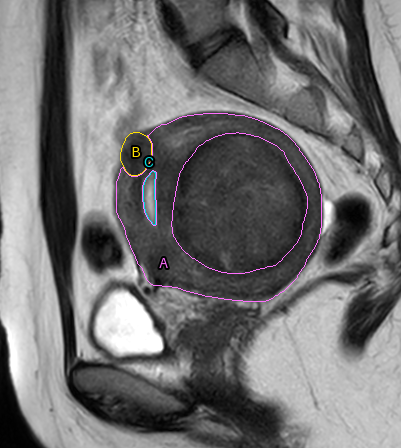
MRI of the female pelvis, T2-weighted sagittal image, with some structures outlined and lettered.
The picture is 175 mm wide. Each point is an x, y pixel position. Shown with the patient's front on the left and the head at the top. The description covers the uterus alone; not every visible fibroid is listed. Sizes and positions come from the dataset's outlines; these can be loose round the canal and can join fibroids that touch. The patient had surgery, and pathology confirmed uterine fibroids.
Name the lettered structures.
A: myometrium
B: fibroid 2
C: endometrial canal
This image runs through the body of the uterus and its endometrium. Two fibroids are recorded on this image. Fibroid 1 at (240, 207): 6.2 x 6.0 cm, intramural, in the posterior body, T2 isointense to the myometrium. Fibroid 2 at (135, 155): 1.9 x 1.4 cm, intramural/subserosal, in the anterior fundus, T2 hypointense to the myometrium.